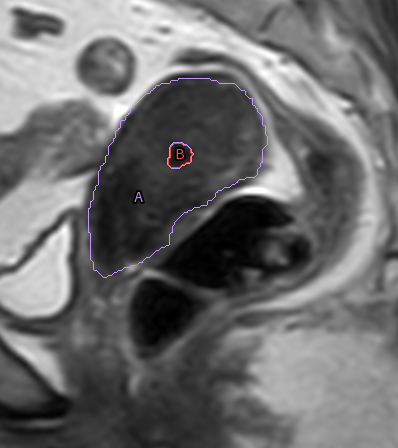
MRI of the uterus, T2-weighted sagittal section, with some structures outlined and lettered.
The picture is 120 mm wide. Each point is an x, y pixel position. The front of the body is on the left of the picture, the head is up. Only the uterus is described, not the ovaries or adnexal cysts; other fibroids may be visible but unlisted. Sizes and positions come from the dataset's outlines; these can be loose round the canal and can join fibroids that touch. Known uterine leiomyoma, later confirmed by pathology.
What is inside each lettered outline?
A: myometrium
B: fibroid
The slice passes through the myometrium beside the endometrial canal. An 8 x 8 mm intramural fibroid is seen at (181, 154).